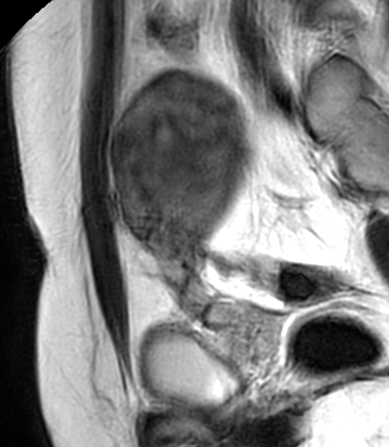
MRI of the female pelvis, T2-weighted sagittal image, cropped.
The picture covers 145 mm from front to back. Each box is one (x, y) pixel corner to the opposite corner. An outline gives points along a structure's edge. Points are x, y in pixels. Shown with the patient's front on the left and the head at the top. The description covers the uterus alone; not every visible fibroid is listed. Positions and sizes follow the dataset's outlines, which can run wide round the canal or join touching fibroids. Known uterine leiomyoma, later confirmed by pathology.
Level: through the edge of the endometrial canal.
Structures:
- Uterus with any fibroids: outline 169,69 203,73 231,89 250,120 254,151 220,224 191,254 162,260 137,238 118,200 113,136 143,87
- Endometrium: box (159, 130) to (172, 142)